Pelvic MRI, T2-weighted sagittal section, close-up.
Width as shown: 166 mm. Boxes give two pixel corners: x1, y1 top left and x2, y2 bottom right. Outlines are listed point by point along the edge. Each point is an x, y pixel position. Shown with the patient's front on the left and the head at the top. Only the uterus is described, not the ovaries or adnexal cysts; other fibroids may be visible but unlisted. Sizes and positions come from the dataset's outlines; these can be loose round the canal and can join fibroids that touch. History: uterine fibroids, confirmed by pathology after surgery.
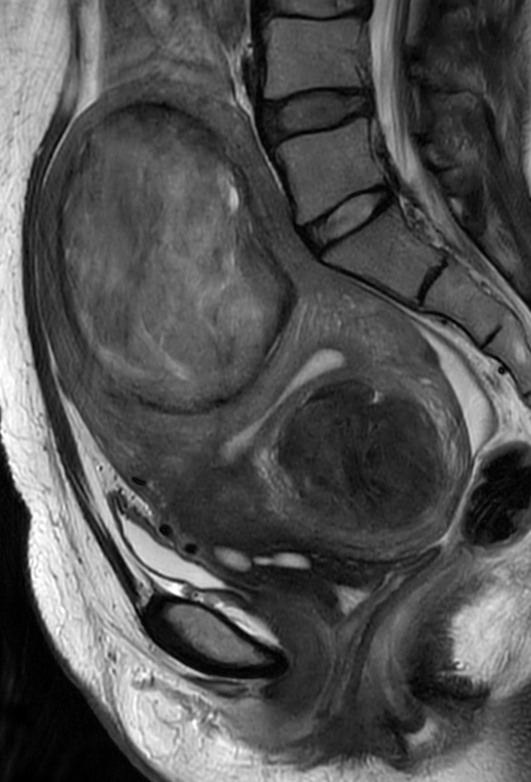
The plane lies through the endometrial and endocervical canals. At least two myomas are seen. Myoma 1: 9.9 x 7.0 cm, intramural. Myoma 2: 5.5 x 4.9 cm, in the posterior body, T2 hypointense to the myometrium. Endometrial thickness is about 6 mm here. There are nabothian cysts, up to 1.8 cm.
Uterus: box x1=37 y1=75 x2=469 y2=624.
Endometrium: outline 322,348 334,348 340,352 344,358 344,365 306,379 270,411 234,457 221,456 223,444 262,417 313,355.
Endocervical canal: box x1=331 y1=584 x2=366 y2=612.
Myoma 1 occupies box x1=62 y1=106 x2=292 y2=414.
Myoma 2 lies at box x1=280 y1=380 x2=446 y2=536.
Nabothian cyst 1 is seen at box x1=215 y1=547 x2=248 y2=569.
Nabothian cyst 2 occupies box x1=253 y1=553 x2=308 y2=567.